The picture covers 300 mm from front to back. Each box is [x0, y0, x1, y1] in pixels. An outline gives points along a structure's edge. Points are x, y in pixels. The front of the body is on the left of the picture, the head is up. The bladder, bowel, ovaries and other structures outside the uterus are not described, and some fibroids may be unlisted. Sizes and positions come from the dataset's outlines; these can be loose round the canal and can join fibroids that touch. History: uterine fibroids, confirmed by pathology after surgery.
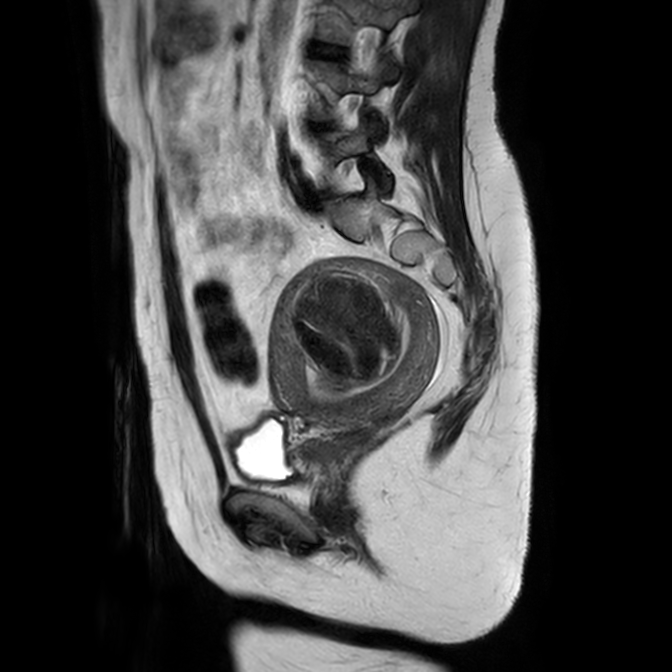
MRI of the uterus, T2-weighted sagittal section, full field of view.
This image runs through the endometrial canal. A submucosal fibroid measures 5.6 x 5.1 cm.